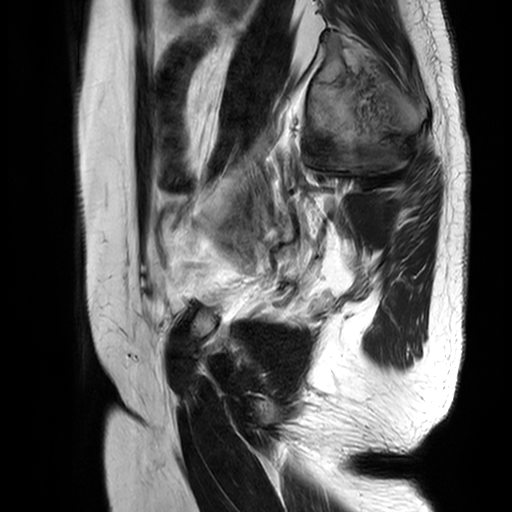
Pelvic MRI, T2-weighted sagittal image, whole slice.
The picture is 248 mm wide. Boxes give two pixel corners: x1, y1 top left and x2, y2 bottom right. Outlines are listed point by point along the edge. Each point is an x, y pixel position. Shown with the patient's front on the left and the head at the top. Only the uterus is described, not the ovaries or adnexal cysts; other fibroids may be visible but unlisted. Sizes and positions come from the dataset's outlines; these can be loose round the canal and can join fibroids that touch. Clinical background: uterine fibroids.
The slice passes through the lateral part of the uterus.
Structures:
- Whole uterus: box x1=211 y1=167 x2=272 y2=273